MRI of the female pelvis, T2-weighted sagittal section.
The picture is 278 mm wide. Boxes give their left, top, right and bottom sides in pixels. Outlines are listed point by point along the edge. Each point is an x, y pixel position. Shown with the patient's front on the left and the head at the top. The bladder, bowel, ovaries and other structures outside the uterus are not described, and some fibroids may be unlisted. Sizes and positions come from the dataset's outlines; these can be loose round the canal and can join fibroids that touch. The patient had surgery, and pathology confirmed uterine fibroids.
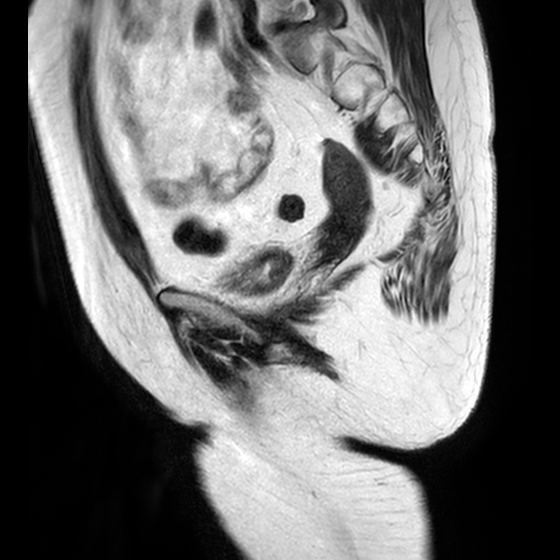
The plane lies through the myometrium, with the endometrium out of plane. An intramural fibroid measures 7 x 6 mm.
On this image:
- Whole uterus: box left=323, top=140, right=369, bottom=245
- Fibroid: box left=331, top=152, right=342, bottom=164